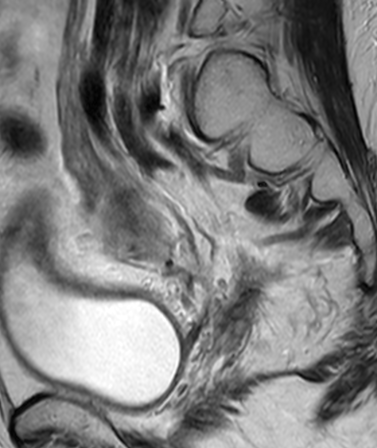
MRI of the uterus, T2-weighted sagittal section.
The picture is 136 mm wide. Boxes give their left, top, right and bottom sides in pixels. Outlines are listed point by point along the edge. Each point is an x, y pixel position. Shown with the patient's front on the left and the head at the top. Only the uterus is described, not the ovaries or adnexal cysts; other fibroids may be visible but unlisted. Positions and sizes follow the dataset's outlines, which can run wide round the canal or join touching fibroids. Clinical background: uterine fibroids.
The plane lies through the lateral part of the uterus, away from the endometrium.
Uterus with any fibroids: box left=94, top=195, right=165, bottom=261.